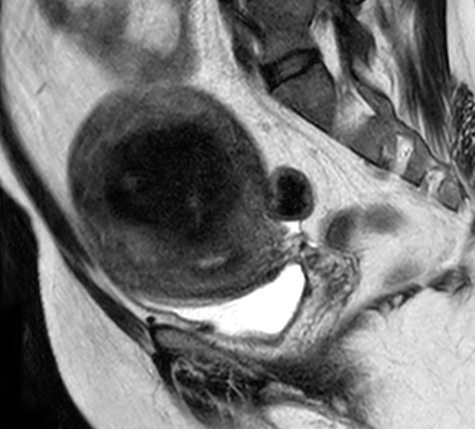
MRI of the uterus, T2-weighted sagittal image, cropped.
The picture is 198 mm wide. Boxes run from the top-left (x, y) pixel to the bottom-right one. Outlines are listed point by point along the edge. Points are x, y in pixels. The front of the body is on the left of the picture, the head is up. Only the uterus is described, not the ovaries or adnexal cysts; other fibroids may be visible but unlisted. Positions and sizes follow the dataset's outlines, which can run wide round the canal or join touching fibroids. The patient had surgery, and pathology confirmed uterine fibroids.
This image runs through the myometrium, at the margin of the endometrial canal. A myoma in the posterior body measures 61 x 55 mm. On T2 it is hypointense relative to the myometrium.